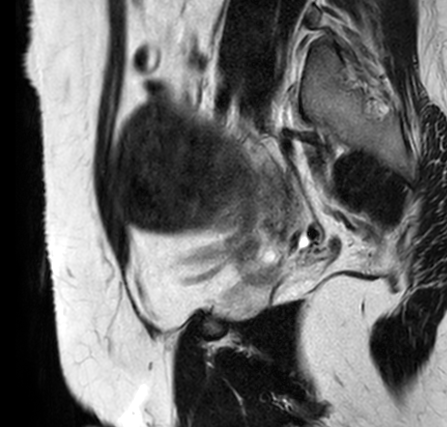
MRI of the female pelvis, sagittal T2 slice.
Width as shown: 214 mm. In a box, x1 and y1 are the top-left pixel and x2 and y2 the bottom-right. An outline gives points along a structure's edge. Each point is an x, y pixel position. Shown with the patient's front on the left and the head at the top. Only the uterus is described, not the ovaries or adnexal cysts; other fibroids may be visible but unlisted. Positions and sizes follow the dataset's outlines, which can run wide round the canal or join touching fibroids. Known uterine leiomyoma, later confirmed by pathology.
Level: through the lateral part of the uterus, away from the endometrium. There is a 6.8 x 5.7 cm fibroid. It is hypointense to the myometrium on T2.